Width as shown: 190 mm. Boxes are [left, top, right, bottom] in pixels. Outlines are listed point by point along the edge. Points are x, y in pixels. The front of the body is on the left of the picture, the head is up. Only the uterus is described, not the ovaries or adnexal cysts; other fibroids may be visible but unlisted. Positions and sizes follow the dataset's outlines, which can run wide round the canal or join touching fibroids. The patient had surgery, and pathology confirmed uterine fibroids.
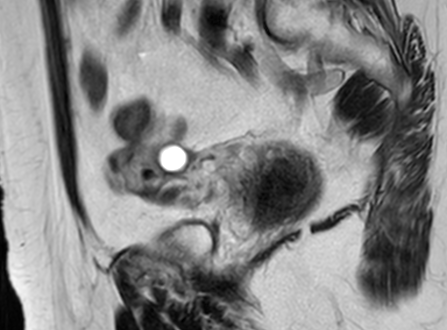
MRI of the uterus, sagittal T2-weighted image, magnified view.
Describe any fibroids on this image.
A fibroid measures 3.7 x 2.9 cm. It is larger on neighboring slices. It is heterogeneous on T2, with areas of lower and higher signal.
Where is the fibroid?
Box [238, 156, 323, 221].
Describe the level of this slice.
Level: through fibroid tissue at the edge of the uterus.